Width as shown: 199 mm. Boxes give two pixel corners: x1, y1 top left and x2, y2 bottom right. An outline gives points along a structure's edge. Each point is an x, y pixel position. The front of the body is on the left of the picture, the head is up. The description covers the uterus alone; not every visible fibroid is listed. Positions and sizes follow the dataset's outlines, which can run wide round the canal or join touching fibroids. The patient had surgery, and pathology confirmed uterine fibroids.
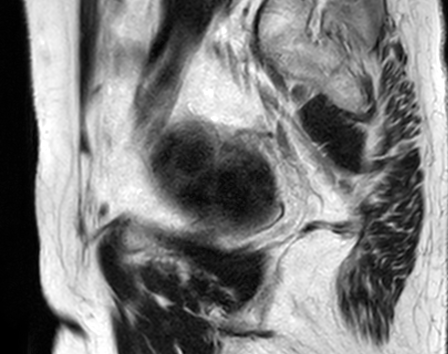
MRI of the pelvis, sagittal T2-weighted image, close-up.
This image runs through the lateral part of the uterus, away from the endometrium. Three leiomyomas are recorded on this image. Leiomyoma 1: 23 x 16 mm, intramural. Leiomyoma 2: 17 x 14 mm. Leiomyoma 3: 15 x 14 mm, intramural. All are T2 hypointense to the myometrium.
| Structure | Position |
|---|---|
| uterus | outline 180,124 209,125 270,161 278,203 266,223 218,233 166,203 152,180 146,149 |
| leiomyoma 1 | outline 225,172 239,175 249,185 247,211 241,219 231,217 228,209 218,200 218,182 220,175 |
| leiomyoma 2 | outline 195,141 205,142 208,145 209,158 205,167 195,175 188,175 177,167 176,162 182,147 |
| leiomyoma 3 | outline 189,184 199,185 206,192 208,207 204,213 192,211 179,205 178,195 180,190 |